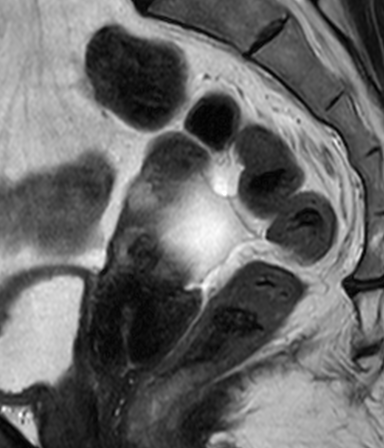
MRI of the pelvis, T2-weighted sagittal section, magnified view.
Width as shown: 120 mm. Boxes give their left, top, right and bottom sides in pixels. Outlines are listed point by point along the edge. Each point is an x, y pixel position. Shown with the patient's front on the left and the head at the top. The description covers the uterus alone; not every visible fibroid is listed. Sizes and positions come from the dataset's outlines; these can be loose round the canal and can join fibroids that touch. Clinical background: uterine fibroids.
Level: through the cervix and its canal but beside the endometrium.
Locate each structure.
The uterus occupies box left=92, top=132, right=207, bottom=370.
Endocervical canal: box left=123, top=309, right=131, bottom=365.